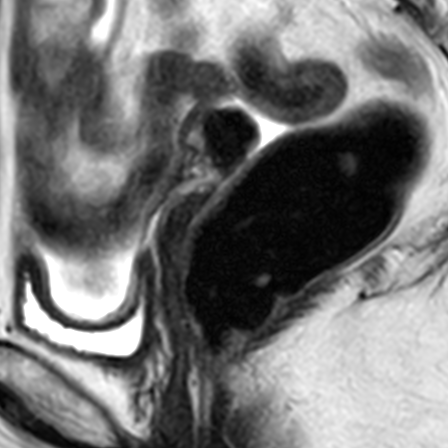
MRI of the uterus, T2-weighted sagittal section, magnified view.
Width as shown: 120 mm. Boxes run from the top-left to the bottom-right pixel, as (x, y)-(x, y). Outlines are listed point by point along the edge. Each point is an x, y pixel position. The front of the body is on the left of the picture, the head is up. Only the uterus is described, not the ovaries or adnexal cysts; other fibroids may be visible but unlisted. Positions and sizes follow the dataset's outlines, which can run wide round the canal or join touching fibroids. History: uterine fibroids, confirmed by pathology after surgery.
Findings: This image runs through fibroid tissue at the edge of the uterus. An 18 x 15 mm fibroid is seen. It is T2 hypointense to the myometrium.
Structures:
- Fibroid: outline (215, 112) (243, 112) (258, 128) (258, 137) (226, 173) (213, 167) (204, 147) (206, 117)
Impression: Uterine fibroid, 18 x 15 mm in this plane.